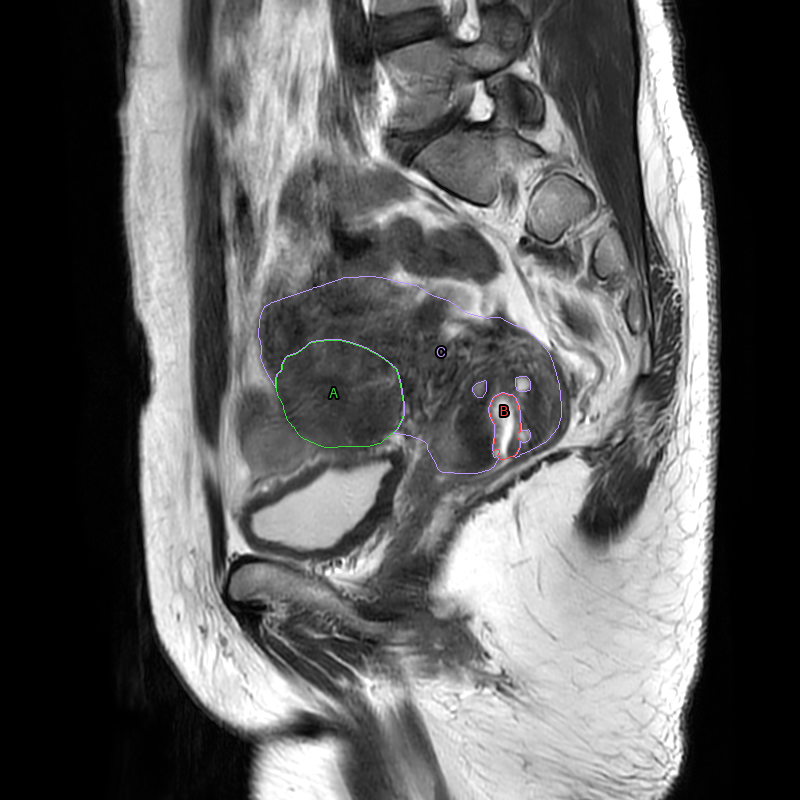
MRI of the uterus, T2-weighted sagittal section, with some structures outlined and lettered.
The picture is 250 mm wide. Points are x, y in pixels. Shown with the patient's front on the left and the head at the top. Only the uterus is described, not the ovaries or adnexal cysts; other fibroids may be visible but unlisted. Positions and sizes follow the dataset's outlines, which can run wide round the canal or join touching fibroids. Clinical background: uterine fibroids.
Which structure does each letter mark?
A: leiomyoma
B: endocervical canal
C: myometrium and cervical stroma
Level: through the endocervical canal, with the endometrium out of plane. A 42 x 34 mm leiomyoma is seen. It is about isointense to the myometrium on T2. There are nabothian cysts, up to 6 mm.